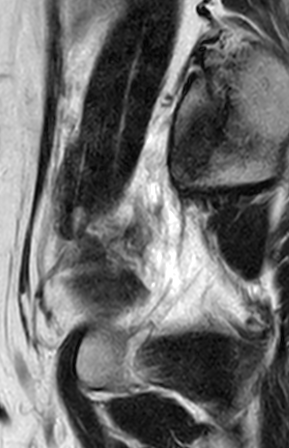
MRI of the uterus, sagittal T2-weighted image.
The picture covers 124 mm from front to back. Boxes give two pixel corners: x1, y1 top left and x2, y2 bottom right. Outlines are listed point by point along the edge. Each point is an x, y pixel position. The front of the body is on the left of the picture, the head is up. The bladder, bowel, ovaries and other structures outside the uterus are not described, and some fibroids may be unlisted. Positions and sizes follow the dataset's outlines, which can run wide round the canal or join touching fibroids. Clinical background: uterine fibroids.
Level: through fibroid tissue at the edge of the uterus. A 34 x 20 mm fibroid is seen. It is larger on neighboring slices.
[{"name": "fibroid", "at": "box x1=66 y1=273 x2=143 y2=313"}]